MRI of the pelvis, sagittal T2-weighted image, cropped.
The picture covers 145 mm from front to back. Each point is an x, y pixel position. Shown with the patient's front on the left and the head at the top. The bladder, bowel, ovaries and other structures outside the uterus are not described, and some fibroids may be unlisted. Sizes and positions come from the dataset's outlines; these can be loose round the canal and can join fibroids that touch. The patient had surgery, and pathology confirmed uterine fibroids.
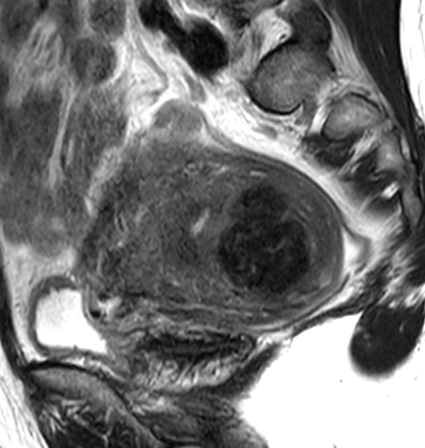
The plane lies through the edge of the endometrial canal. An intramural fibroid measures 38 x 32 mm. It is T2 hypointense to the myometrium.